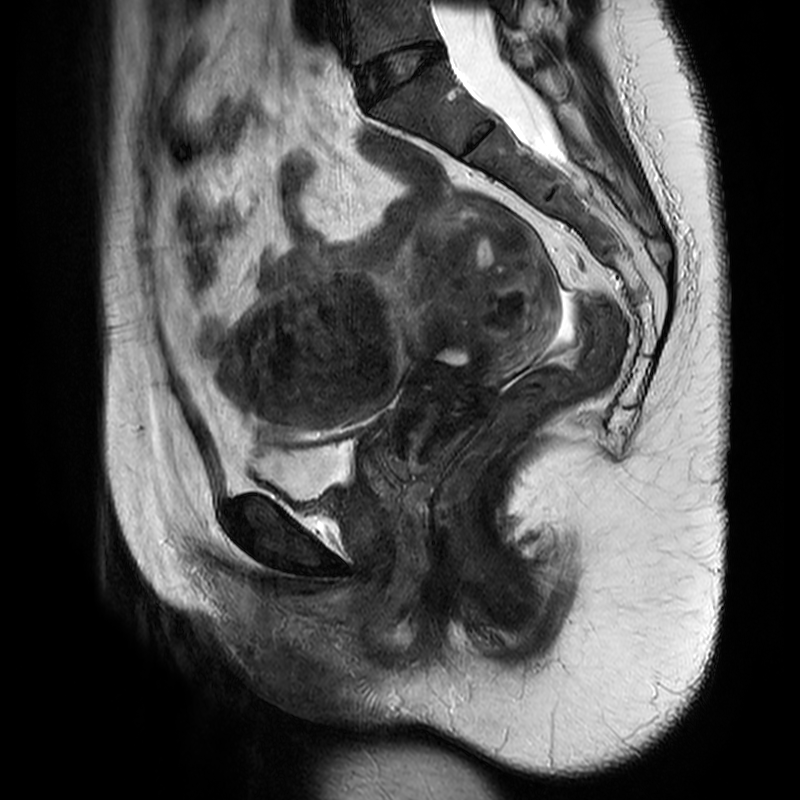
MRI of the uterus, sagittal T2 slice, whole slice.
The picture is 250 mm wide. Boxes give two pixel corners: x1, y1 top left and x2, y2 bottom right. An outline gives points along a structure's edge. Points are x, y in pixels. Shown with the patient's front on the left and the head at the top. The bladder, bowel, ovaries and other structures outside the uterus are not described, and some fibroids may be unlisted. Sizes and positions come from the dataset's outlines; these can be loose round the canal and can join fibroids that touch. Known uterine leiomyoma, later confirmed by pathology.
The slice passes through the endocervical canal and the edge of the endometrial canal. Four myomas are recorded on this image. Myoma 1 at (325, 351): 63 x 49 mm, subserosal. Myoma 2 at (467, 295): 35 x 22 mm, T2 hypointense to the myometrium. Myoma 3 at (511, 244): 12 x 10 mm, intramural, in the posterior fundus, T2 hypointense to the myometrium. Myoma 4 at (427, 243): 10 x 9 mm, in the anterior body just below the fundus, T2 isointense to the myometrium. More than half of myoma 1 projects beyond the myometrium.